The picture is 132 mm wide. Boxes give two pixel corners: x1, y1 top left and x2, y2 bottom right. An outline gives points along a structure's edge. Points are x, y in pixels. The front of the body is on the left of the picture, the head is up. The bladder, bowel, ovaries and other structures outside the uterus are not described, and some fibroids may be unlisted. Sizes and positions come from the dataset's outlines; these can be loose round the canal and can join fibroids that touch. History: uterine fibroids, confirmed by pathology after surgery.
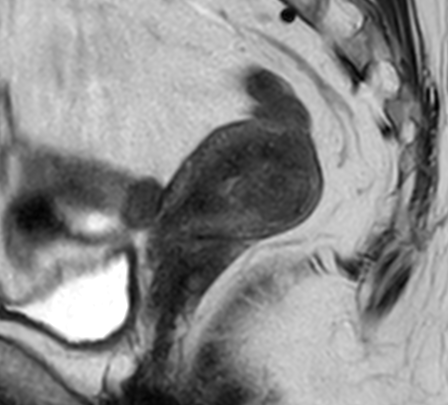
MRI of the pelvis, T2-weighted sagittal image, magnified view.
This image runs through the myometrium, at the margin of the endometrial canal. At least two fibroids are seen. Fibroid 1 at (275, 183): 6 x 6 mm, intramural. Fibroid 2 at (267, 151): 5 x 4 mm, intramural.